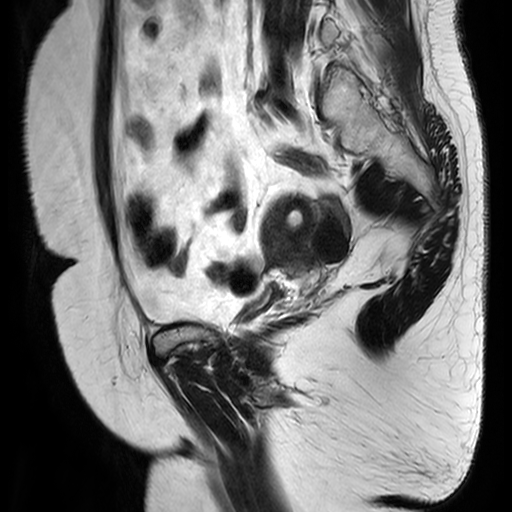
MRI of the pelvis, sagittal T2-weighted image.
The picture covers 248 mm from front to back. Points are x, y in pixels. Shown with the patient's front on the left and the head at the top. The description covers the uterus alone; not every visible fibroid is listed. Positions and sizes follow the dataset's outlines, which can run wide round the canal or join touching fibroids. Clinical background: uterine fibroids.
Findings: This image runs through the endometrial canal. Two fibroids are recorded on this image. Fibroid 1 at (328, 241): 2.2 x 1.8 cm, intramural/subserosal, low in the posterior body, near the isthmus, T2 hypointense to the myometrium. Fibroid 2 at (299, 259): 1.8 x 1.4 cm, intramural/subserosal, T2 isointense to the myometrium. Fibroid 1 lies mostly within the myometrium and has a subserosal part. The distance from fibroid 1 to the endometrium is 7 mm.
Impression: Uterine fibroids; the largest on this image measures 2.2 x 1.8 cm.